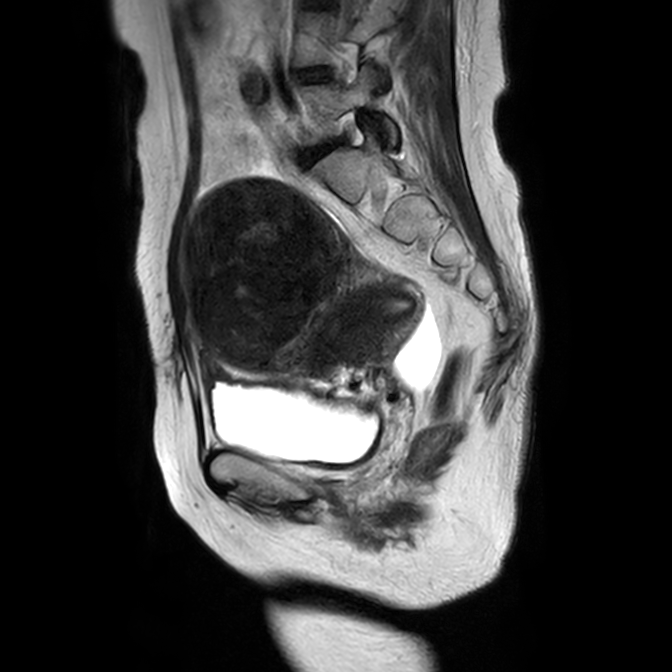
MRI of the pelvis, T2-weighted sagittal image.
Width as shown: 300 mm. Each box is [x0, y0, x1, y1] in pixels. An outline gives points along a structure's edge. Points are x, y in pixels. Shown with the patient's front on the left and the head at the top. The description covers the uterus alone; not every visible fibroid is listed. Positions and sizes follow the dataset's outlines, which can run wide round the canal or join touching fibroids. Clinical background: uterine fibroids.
The slice passes through the body of the uterus and its endometrium. A leiomyoma measures 8.6 x 7.0 cm. It is hypointense to the myometrium on T2.
[{"name": "whole uterus", "at": "outline 234,178 269,178 289,185 321,208 362,257 415,284 422,311 390,356 357,367 341,366 325,378 312,379 250,372 206,349 191,321 186,296 185,240 199,203"}, {"name": "endometrial canal", "at": "box [383, 300, 410, 312]"}, {"name": "leiomyoma", "at": "outline 234,178 279,180 312,201 325,216 340,256 326,301 260,368 237,367 206,349 191,321 183,278 185,240 199,203"}]